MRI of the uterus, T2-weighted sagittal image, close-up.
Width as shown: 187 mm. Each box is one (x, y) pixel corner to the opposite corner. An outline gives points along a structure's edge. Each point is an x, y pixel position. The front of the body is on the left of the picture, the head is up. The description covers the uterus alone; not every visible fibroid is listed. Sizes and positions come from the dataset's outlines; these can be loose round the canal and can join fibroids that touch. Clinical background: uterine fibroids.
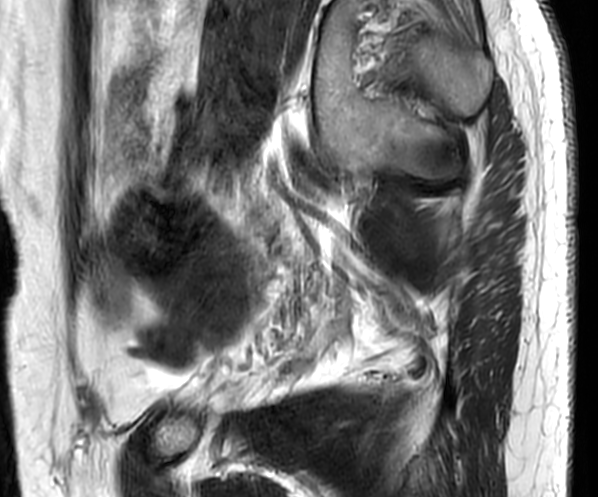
This image runs through a fibroid, away from the endometrium. A 58 x 34 mm fibroid is seen. On T2 it is hypointense relative to the myometrium.